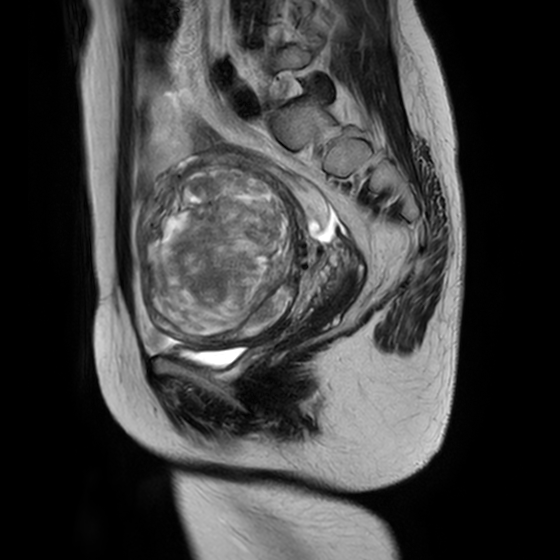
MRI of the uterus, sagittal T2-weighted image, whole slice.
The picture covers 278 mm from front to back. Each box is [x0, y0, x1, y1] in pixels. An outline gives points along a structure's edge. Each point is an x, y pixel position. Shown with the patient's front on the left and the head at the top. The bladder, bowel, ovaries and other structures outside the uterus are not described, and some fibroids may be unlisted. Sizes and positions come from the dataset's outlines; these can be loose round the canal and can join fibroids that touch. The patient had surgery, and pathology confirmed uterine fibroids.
Findings: Level: through the lateral part of the uterus. There is a 9.1 x 7.9 cm intramural/subserosal leiomyoma. It has heterogeneous T2 signal.
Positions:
- Uterus: box [136, 154, 309, 344]
- Leiomyoma: box [148, 166, 299, 344]
Impression: Intramural/subserosal uterine leiomyoma, 9.1 x 7.9 cm in this plane.